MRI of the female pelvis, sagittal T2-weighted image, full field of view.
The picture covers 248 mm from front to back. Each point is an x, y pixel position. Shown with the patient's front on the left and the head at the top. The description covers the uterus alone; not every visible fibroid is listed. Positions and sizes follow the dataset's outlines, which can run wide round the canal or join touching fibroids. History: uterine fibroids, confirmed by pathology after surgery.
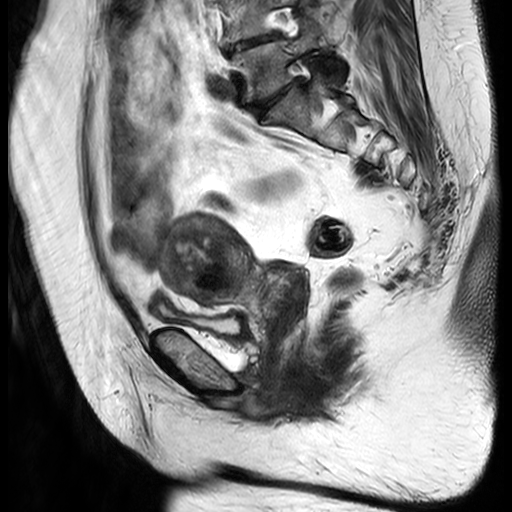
This image runs through the myometrium, at the margin of the endometrial canal. A 1.8 x 1.3 cm intramural myoma is seen at (215, 276). It is hypointense to the myometrium on T2.